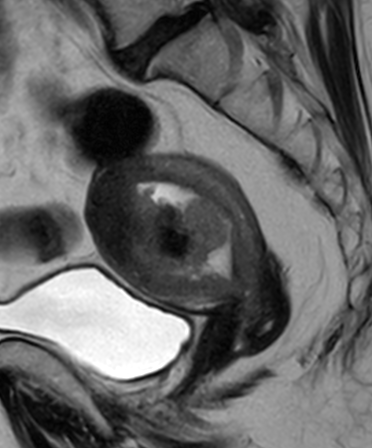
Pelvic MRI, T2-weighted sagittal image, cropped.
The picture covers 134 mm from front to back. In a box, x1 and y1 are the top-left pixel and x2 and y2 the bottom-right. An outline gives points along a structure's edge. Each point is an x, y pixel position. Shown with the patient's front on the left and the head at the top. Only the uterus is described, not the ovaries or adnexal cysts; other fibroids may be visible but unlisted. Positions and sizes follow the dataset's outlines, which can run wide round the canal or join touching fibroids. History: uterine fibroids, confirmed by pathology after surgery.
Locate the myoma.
Box x1=155 y1=206 x2=193 y2=257.
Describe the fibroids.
There is a 20 x 13 mm myoma at (173, 243). It is T2 hypointense to the myometrium.
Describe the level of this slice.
The plane lies through the uterine canal.
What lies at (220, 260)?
Uterine canal.